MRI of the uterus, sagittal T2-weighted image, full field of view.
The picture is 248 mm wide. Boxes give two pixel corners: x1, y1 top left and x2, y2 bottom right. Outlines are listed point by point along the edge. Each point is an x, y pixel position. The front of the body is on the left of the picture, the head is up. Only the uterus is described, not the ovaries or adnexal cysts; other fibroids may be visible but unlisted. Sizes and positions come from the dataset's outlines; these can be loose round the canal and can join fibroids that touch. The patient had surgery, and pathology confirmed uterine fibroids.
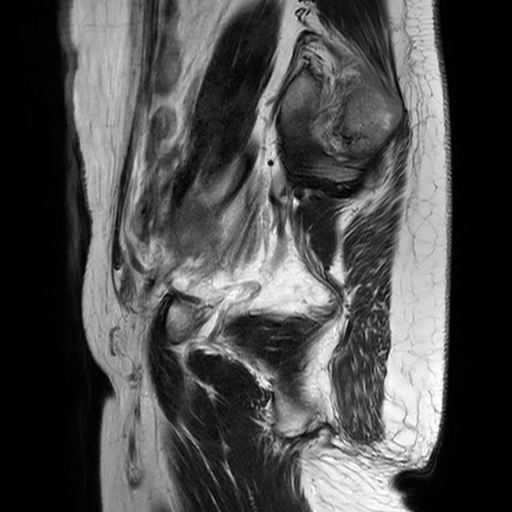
This image runs through the lateral part of the uterus, away from the endometrium.
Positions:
- Uterus: outline 188,204 196,204 210,210 221,226 217,241 194,251 179,247 170,234 172,215